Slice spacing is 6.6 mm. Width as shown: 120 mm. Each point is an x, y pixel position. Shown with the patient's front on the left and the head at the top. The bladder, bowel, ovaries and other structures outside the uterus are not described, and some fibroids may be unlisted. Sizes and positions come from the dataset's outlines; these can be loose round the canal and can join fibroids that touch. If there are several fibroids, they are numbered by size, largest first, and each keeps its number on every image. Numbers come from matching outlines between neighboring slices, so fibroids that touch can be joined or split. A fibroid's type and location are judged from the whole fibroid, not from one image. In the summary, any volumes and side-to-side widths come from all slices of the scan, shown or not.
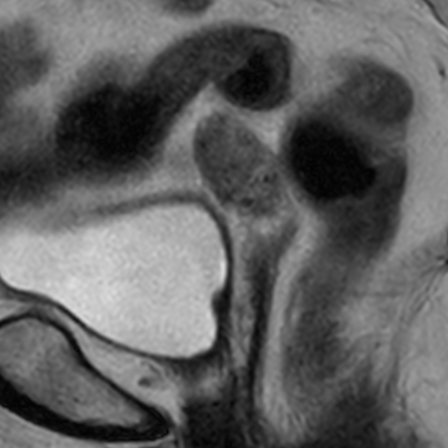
MRI of the pelvis: 7 sagittal T2-weighted images, ordered from the patient's right to left.
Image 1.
Level: through the right lateral part of the uterus. Points: myometrium (236, 167).
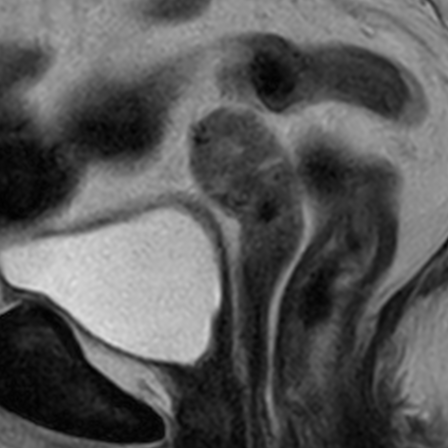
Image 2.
This image runs through the myometrium, with the endometrium out of plane. One myoma is recorded on this image. Myoma 2: 7 x 6 mm, intramural/subserosal. Points: myometrium (245, 171), myoma 2 (200, 132).
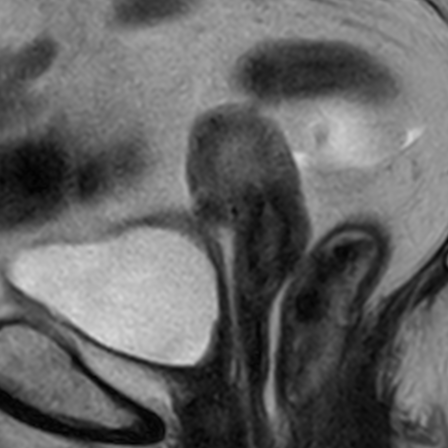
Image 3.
The slice passes through the endometrial and endocervical canals. At least one myoma is seen. Myoma 1: 12 x 10 mm, intramural/subserosal. Points: myometrium (245, 208), endometrial canal (239, 158), myoma 1 (210, 210).
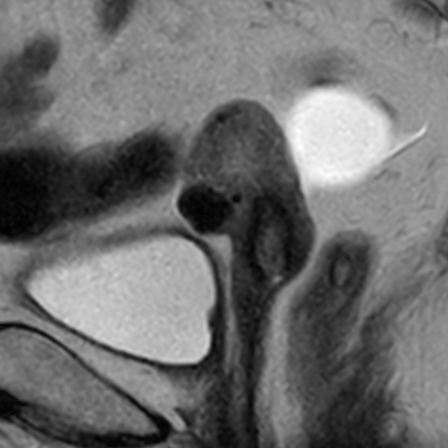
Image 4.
This image runs along the endocervical canal and up the endometrial canal. In this plane the uterus measures 56 x 36 mm, myomas included. At least one myoma is seen. Myoma 1: 16 x 13 mm, intramural/subserosal, T2 hypointense to the myometrium. Points: myometrium (234, 117), endometrial canal (243, 154), myoma 1 (204, 210).
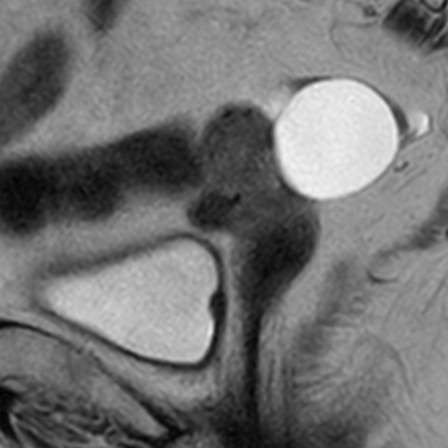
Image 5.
The plane lies through the myometrium beside the endometrial canal. At least one myoma is seen. Myoma 1: 13 x 10 mm, intramural/subserosal, T2 hypointense to the myometrium. Points: cervical stroma (276, 228), myoma 1 (210, 212).
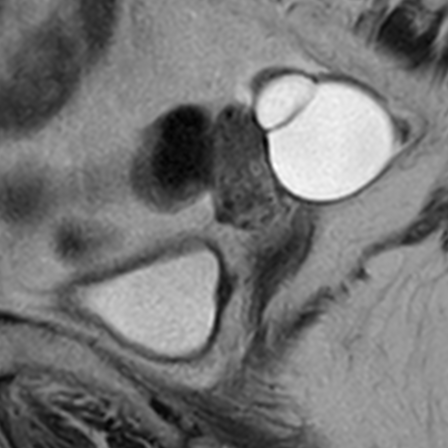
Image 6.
This image runs through the left lateral part of the uterus. Points: myometrium (245, 195).
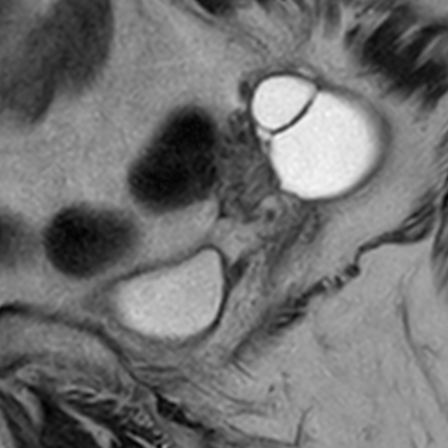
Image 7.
The slice passes through the left lateral part of the uterus. Points: myometrium (243, 178).
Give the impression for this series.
Uterine size with any fibroids: about 56 x 36 x 46 mm, 40 mL. At least two myomas are recorded. Myoma 1, the largest (image 4): 16 x 13 mm, intramural/subserosal, T2 hypointense to the myometrium. Myoma 2 (image 2): 7 x 6 mm, intramural/subserosal.